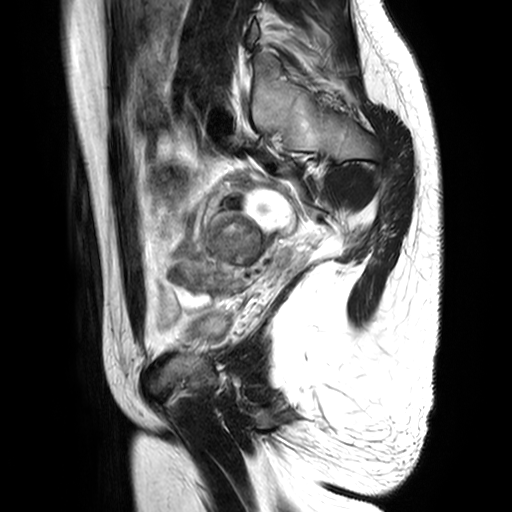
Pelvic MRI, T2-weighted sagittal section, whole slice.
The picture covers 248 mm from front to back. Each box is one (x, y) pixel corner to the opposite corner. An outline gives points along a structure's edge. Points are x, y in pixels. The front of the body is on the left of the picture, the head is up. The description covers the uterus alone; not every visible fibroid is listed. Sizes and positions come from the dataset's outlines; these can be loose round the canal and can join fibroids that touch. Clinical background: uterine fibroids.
The plane lies through the lateral part of the uterus, away from the endometrium.
Uterus with any fibroids: box (169, 262) to (244, 294).